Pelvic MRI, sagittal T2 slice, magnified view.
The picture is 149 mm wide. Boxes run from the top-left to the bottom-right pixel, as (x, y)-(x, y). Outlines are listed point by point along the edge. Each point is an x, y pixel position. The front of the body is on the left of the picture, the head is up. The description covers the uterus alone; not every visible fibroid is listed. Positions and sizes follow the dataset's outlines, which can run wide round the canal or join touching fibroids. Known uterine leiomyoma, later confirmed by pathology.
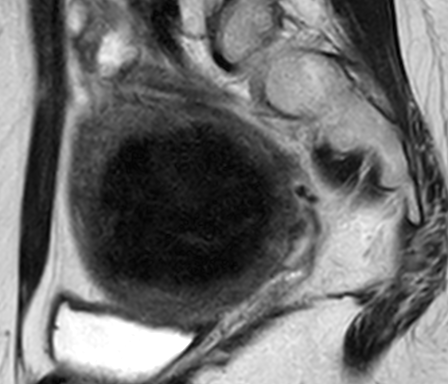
Level: through the lateral part of the uterus. A 61 x 60 mm fibroid is seen. It is T2 hypointense to the myometrium.
[{"name": "whole uterus", "at": "box (66, 87)-(308, 325)"}, {"name": "fibroid", "at": "box (101, 120)-(273, 290)"}]